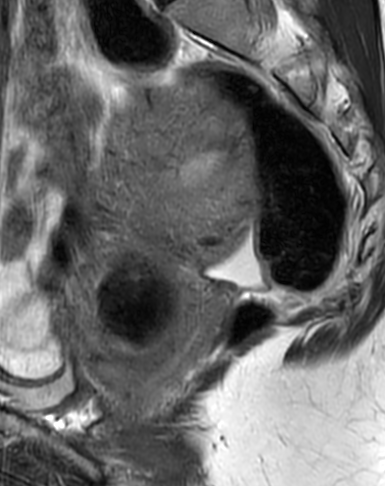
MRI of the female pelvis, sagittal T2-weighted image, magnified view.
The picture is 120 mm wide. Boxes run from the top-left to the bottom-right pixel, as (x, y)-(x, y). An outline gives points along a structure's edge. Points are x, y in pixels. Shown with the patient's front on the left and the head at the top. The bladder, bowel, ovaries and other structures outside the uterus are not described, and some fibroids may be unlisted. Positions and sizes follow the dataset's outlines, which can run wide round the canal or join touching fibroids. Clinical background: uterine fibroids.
The slice passes through the body of the uterus and its endometrium. A myoma measures 30 x 26 mm. It is larger on neighboring slices. On T2 it is hypointense relative to the myometrium.
The uterus with any fibroids lies at box (64, 76)-(254, 379).
The endometrium occupies box (181, 151)-(220, 183).
The myoma occupies box (97, 254)-(180, 348).